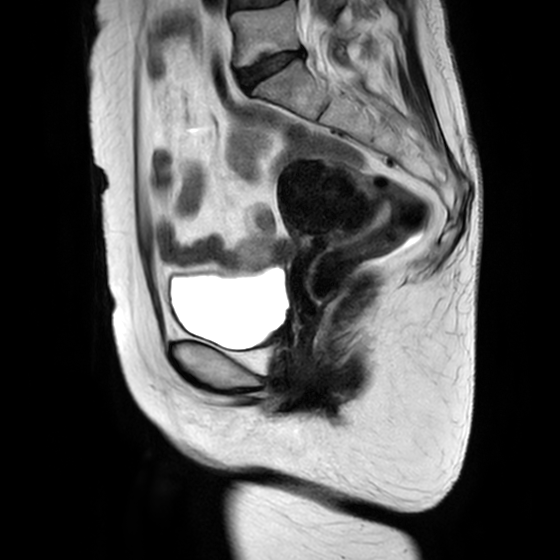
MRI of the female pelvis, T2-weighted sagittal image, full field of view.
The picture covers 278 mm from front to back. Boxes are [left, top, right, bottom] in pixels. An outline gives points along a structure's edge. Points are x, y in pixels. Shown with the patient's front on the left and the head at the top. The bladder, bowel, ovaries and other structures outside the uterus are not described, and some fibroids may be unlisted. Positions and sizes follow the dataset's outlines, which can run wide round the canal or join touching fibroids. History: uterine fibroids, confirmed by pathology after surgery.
Findings: Level: through the endometrial and endocervical canals. The uterus is 8.8 x 6.8 cm on this image, fibroids included. At least five fibroids are seen. Fibroid 1: 4.7 x 3.7 cm, in the anterior isthmus, T2 hypointense to the myometrium. Fibroid 2: 1.7 x 1.4 cm, in the posterior fundus, T2 hypointense to the myometrium. Fibroid 3: 8 x 7 mm, intramural/subserosal, at the fundus. Fibroid 4: 8 x 6 mm. Fibroid 5: 7 x 5 mm, in the posterior body.
On this image:
- Whole uterus: box [276, 159, 428, 322]
- Endometrial and endocervical canal: outline 386,200 390,205 389,218 380,228 359,239 328,250 317,262 313,271 312,291 321,300 318,305 313,300 305,282 312,261 325,251 332,241 356,235 368,228 373,223 381,204
- Fibroid 1: box [276, 159, 366, 232]
- Fibroid 2: box [400, 203, 426, 229]
- Fibroid 3: box [373, 175, 388, 187]
- Fibroid 4: box [312, 236, 326, 247]
- Fibroid 5: box [386, 228, 395, 240]
Impression: Uterine fibroids; the largest on this image measures 4.7 x 3.7 cm.